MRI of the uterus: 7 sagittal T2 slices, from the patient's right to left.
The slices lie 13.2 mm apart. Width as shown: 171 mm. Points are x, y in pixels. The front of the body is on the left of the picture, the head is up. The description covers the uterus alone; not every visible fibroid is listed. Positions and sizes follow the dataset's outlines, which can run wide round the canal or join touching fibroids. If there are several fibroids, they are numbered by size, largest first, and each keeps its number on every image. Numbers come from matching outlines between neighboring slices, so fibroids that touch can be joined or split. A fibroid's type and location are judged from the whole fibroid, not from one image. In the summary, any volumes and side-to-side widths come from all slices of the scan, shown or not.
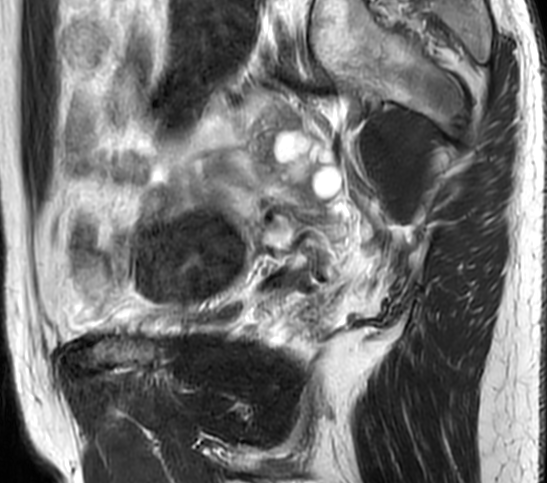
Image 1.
Level: through a fibroid, away from the endometrium. One fibroid is recorded on this image. Fibroid 2 at (195, 254): 36 x 28 mm, subserosal, off the anterior body, T2 hypointense to the myometrium.
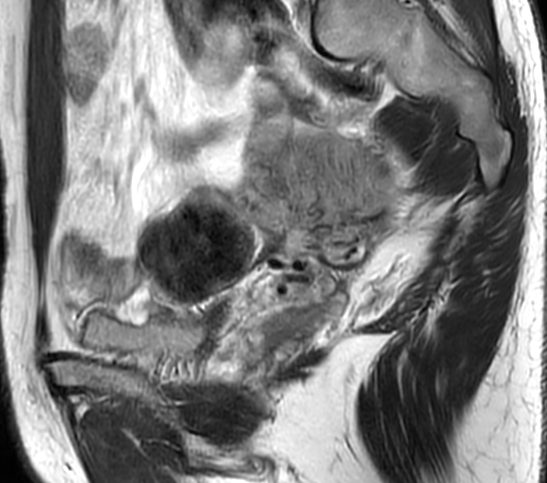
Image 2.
This image runs through the right lateral part of the uterus, away from the endometrium. One fibroid is recorded on this image. Fibroid 2 at (201, 247): 37 x 34 mm, subserosal, off the anterior body, T2 hypointense to the myometrium.
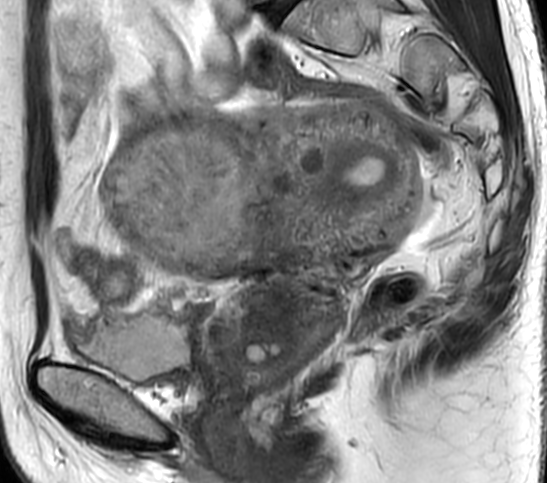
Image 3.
This image runs through the endometrial canal. This slice shows at least three fibroids. Fibroid 1 at (186, 195): 45 x 40 mm, in the anterior body. Fibroid 4 at (312, 159): 9 x 8 mm, intramural, in the anterior body just below the fundus. Fibroid 6 at (281, 182): 7 x 5 mm, intramural, in the anterior uterine body. There are nabothian cysts, up to 6 mm.
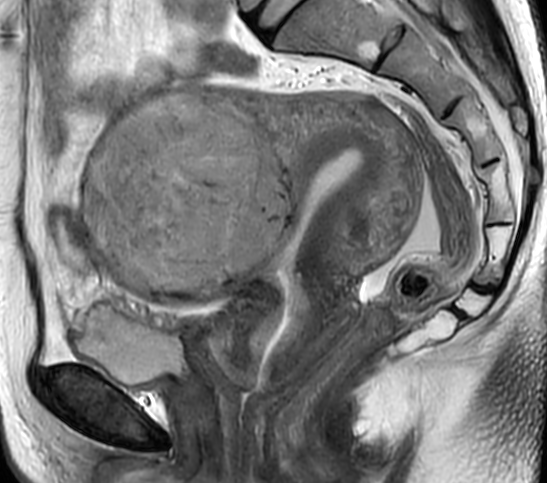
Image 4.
This image runs through the endometrial and endocervical canals. This slice shows at least three fibroids. Fibroid 1 at (185, 194): 64 x 63 mm, intramural/subserosal, in the anterior uterine body. Fibroid 3 at (357, 238): 18 x 13 mm, intramural, in the posterior body, T2 isointense to the myometrium. Fibroid 5 at (397, 202): 9 x 7 mm, intramural, high in the posterior body, near the fundus.
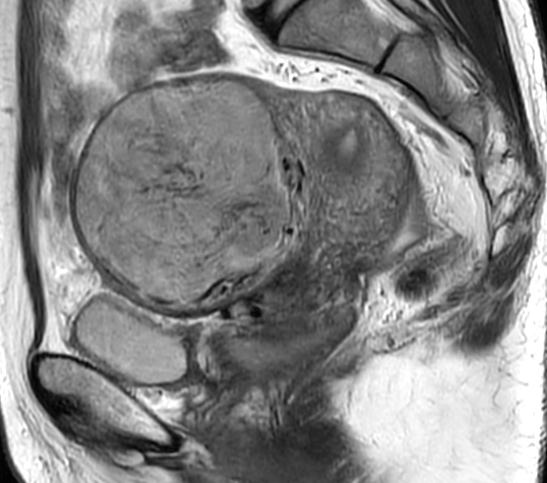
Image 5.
This image runs through the edge of the endometrial canal. At least one fibroid is seen. Fibroid 1 at (179, 198): 74 x 70 mm, intramural/subserosal, in the anterior body.
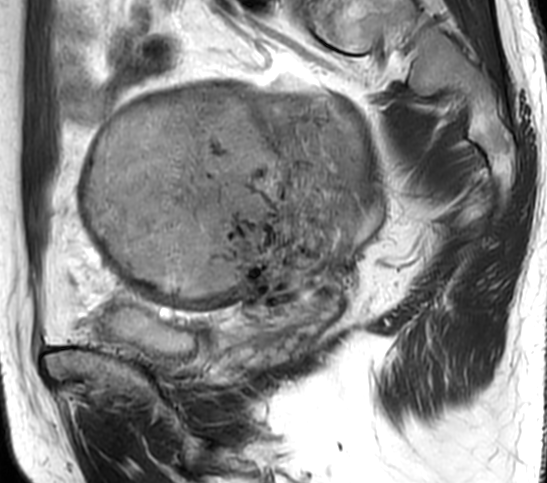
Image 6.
This image runs through the left lateral part of the uterus, away from the endometrium. One fibroid is recorded on this image. Fibroid 1 at (181, 194): 66 x 60 mm, intramural/subserosal, in the anterior uterine body. Fibroid 1 bulges the serosal contour.
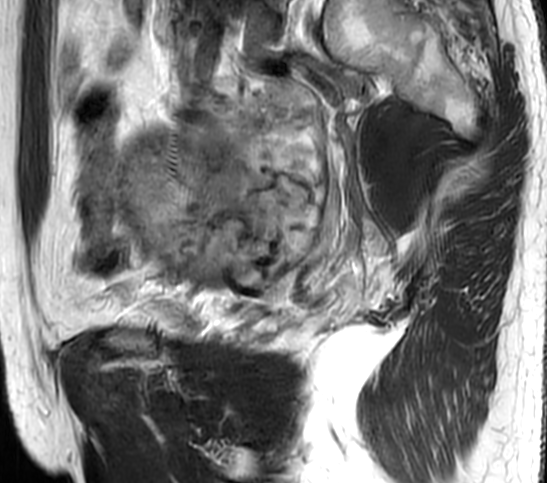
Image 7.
The slice passes through the left lateral part of the uterus. One fibroid is recorded on this image. Fibroid 1 at (167, 196): 47 x 23 mm, in the anterior body.
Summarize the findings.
Uterine size with any fibroids: about 108 x 100 x 92 mm, 390 mL. At least eight fibroids are recorded. Fibroid 1, the largest (image 5): 74 x 70 x 62 mm, intramural/subserosal, in the anterior body. Fibroid 2 (image 2): 37 x 34 x 26 mm, subserosal, off the anterior body, T2 hypointense to the myometrium. Fibroid 3 (image 4): 18 x 13 x 18 mm, intramural, in the posterior uterine body, T2 isointense to the myometrium. The fibroids together take up about 183 mL. Nabothian cysts are present, up to 6 mm.